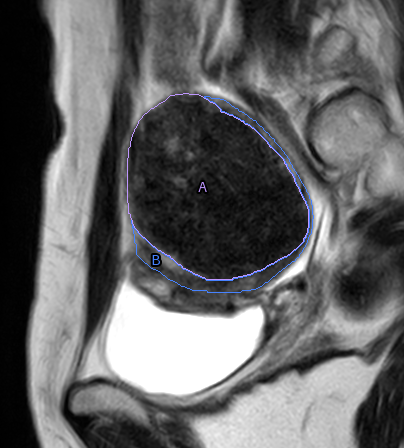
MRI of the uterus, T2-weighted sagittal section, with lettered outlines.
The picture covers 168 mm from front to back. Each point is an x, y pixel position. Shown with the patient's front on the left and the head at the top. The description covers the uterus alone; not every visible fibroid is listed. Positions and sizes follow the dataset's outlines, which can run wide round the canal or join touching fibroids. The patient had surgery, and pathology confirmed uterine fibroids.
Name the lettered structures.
A: fibroid
B: myometrium
The plane lies through the lateral part of the uterus, away from the endometrium. An 8.5 x 6.5 cm intramural/subserosal fibroid is seen. It bulges the serosal contour. It is T2 hypointense to the myometrium.